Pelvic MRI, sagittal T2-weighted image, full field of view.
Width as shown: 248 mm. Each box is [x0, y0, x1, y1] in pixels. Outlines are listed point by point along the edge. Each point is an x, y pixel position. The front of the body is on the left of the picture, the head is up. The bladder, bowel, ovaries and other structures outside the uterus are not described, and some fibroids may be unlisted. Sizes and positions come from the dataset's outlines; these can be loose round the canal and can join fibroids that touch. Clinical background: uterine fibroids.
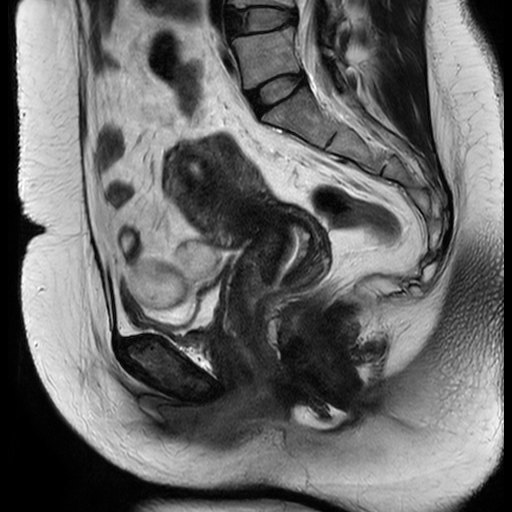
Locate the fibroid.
Box [209, 131, 238, 157].
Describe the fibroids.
A fibroid in the posterior body just below the fundus at (222, 143) measures 1.6 x 1.3 cm. It is larger on neighboring slices. It is about isointense to the myometrium on T2.
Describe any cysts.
There are nabothian cysts, up to 4 mm.
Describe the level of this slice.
The plane lies through the endocervical canal and the edge of the endometrial canal.